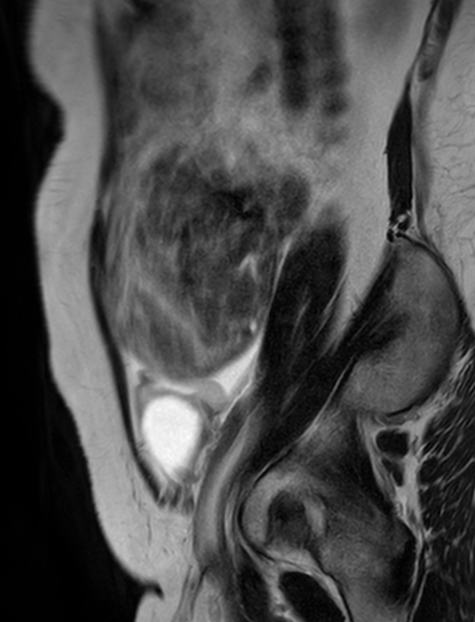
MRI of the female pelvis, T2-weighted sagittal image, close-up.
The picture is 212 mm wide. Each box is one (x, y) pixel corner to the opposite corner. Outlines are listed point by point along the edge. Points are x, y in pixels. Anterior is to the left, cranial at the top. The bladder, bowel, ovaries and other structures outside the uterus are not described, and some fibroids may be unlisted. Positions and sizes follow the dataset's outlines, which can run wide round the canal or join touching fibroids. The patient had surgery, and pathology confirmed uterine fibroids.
Level: through fibroid tissue at the edge of the uterus. There is an 11.5 x 8.9 cm fibroid. It is heterogeneous on T2, with areas of lower and higher signal.
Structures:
- Fibroid: box (99, 124) to (307, 379)